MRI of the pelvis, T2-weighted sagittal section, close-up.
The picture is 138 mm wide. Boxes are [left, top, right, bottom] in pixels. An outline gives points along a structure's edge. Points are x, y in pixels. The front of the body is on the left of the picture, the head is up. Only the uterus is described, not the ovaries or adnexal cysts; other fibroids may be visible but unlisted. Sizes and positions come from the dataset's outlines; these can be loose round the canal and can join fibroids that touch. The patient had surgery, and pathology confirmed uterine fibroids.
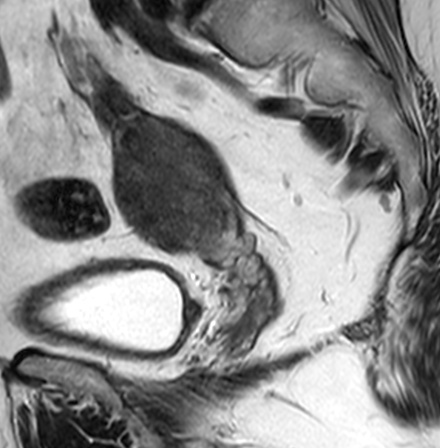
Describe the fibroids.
A 2.6 x 1.8 cm myoma is seen at (152, 207). This slice cuts it off-center.
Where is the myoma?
Box [117, 179, 189, 245].
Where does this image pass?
This image runs through the lateral part of the uterus, away from the endometrium.